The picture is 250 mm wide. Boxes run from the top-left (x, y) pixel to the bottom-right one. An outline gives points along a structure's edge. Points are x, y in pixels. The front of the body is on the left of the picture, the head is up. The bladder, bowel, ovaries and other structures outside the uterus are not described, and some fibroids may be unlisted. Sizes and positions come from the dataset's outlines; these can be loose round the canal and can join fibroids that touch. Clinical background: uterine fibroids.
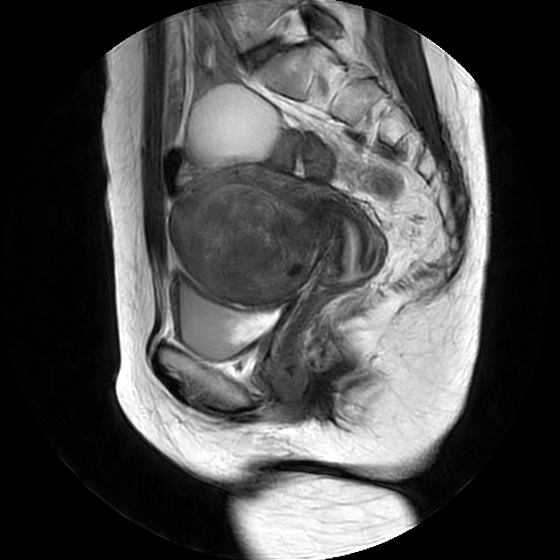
MRI of the pelvis, sagittal T2-weighted image, whole slice.
This image runs through the endocervical canal, with the endometrium out of plane. This slice shows at least two fibroids. Fibroid 1: 54 x 42 mm, T2 isointense to the myometrium. Fibroid 2: 10 x 6 mm.
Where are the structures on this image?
Uterus with any fibroids: outline 257,164 317,179 354,202 373,231 371,268 335,282 312,280 262,303 223,298 194,279 182,267 170,238 174,202 193,182 231,167.
The endocervical canal is seen at outline 345,218 355,224 360,240 359,272 353,277 345,277 346,272 343,268 343,256 347,239 344,226.
Fibroid 1 is seen at outline 227,186 256,190 301,214 293,260 301,264 297,272 249,278 228,275 213,265 196,212 201,201.
Fibroid 2: box (174, 198) to (196, 209).